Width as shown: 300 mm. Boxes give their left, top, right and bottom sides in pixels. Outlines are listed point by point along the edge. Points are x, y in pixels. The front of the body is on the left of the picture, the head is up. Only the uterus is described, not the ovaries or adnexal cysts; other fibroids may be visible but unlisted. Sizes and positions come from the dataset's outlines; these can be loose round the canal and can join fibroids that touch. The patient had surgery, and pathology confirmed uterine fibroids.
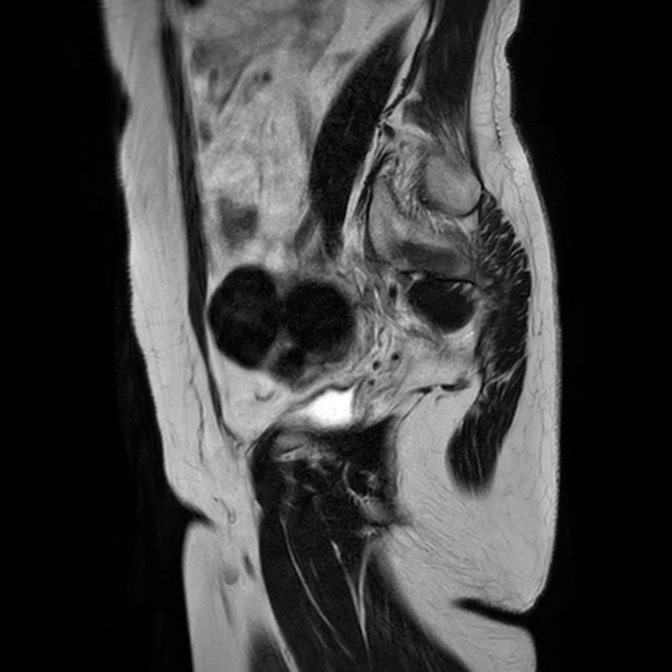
MRI of the pelvis, sagittal T2-weighted image, whole slice.
Level: through the lateral part of the uterus, away from the endometrium. A fibroid measures 66 x 50 mm. It is T2 hypointense to the myometrium.
[{"name": "uterus", "at": "outline (248, 263) (262, 263) (282, 277) (298, 274) (337, 283) (356, 314) (355, 337) (345, 354) (316, 363) (295, 380) (280, 379) (266, 367) (242, 368) (223, 355) (209, 323) (210, 303) (224, 279)"}, {"name": "fibroid", "at": "outline (237, 267) (267, 273) (282, 300) (309, 284) (336, 289) (352, 310) (353, 331) (331, 352) (308, 354) (308, 367) (295, 380) (280, 379) (273, 371) (279, 355) (294, 345) (285, 331) (273, 338) (259, 365) (242, 368) (217, 348) (209, 323) (212, 298)"}]